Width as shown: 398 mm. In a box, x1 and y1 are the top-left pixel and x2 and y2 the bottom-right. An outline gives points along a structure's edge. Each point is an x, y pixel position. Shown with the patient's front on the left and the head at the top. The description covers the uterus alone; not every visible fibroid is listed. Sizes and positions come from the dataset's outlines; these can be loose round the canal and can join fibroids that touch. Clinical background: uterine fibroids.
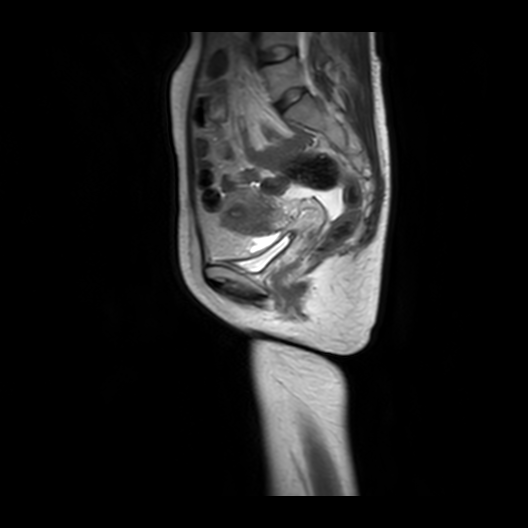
MRI of the female pelvis, T2-weighted sagittal image.
This image runs through the myometrium, at the margin of the endometrial canal.
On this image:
- Uterus with any fibroids: outline 244,188 256,188 281,206 282,221 271,233 253,235 223,226 220,210 227,193
- Endometrial canal: box x1=232 y1=212 x2=240 y2=215